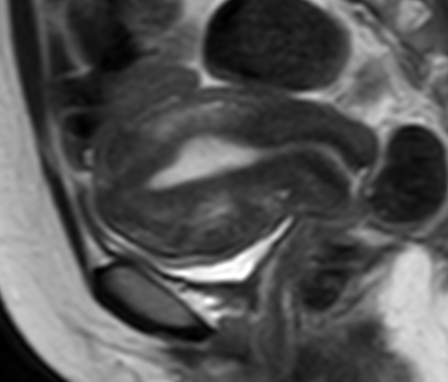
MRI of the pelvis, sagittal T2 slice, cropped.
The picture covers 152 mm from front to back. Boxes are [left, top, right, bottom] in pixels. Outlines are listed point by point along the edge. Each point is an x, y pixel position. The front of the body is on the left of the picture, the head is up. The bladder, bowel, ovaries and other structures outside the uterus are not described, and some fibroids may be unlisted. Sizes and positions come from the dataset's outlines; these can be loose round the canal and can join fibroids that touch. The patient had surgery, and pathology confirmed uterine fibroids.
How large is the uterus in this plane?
In this plane the uterus measures 9.9 x 5.5 cm, leiomyomas included.
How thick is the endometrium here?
Endometrial thickness is about 13 mm here.
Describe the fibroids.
An intramural leiomyoma at the posterior fundus at (123, 145) measures 1.6 x 0.8 cm. On T2 it is hypointense relative to the myometrium.
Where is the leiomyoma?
Box [104, 133, 139, 172].